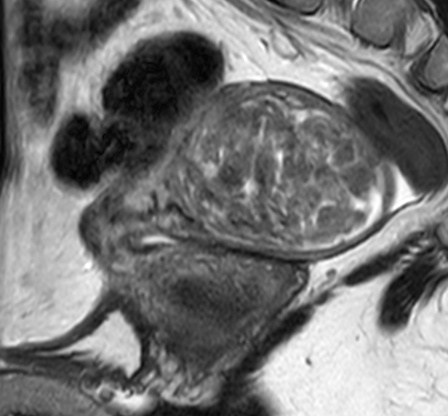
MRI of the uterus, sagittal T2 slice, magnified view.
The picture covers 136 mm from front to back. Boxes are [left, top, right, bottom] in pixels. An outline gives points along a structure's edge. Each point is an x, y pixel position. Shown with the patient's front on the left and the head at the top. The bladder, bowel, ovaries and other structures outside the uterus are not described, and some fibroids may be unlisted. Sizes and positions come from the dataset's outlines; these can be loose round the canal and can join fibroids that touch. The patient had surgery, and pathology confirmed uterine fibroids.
This image runs through the lateral part of the uterus. A fibroid measures 6.5 x 5.2 cm. It is heterogeneous on T2, with areas of lower and higher signal.
Whole uterus: outline 261,78 293,82 351,116 378,157 380,209 353,235 308,249 271,307 195,360 162,340 91,252 82,210 121,176 158,158 171,130 215,90.
The fibroid is seen at outline 261,78 293,82 351,116 381,168 380,209 369,225 325,247 277,249 219,238 185,212 171,185 174,159 225,94.